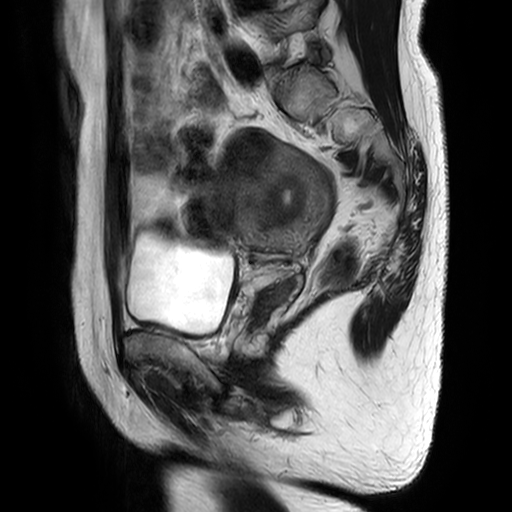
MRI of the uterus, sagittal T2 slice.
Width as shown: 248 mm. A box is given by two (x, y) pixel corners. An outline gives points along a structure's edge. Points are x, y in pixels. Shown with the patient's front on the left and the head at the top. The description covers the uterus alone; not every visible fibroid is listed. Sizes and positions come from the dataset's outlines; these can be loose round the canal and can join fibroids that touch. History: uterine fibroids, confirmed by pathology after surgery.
The plane lies through the edge of the endometrial canal. There is a 24 x 18 mm intramural/subserosal fibroid in the fundus at (249, 150). This slice cuts it off-center. It is hypointense to the myometrium on T2.